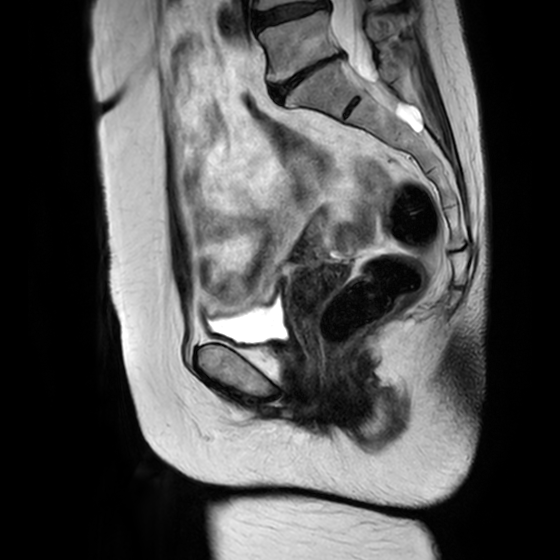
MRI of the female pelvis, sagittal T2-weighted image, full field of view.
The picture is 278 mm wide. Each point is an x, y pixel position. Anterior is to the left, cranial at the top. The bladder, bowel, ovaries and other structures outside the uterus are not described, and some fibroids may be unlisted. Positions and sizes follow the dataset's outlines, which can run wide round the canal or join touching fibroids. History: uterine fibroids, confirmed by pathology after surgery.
The slice passes through the lateral part of the uterus.
Structures:
- Myometrium: (315, 275)